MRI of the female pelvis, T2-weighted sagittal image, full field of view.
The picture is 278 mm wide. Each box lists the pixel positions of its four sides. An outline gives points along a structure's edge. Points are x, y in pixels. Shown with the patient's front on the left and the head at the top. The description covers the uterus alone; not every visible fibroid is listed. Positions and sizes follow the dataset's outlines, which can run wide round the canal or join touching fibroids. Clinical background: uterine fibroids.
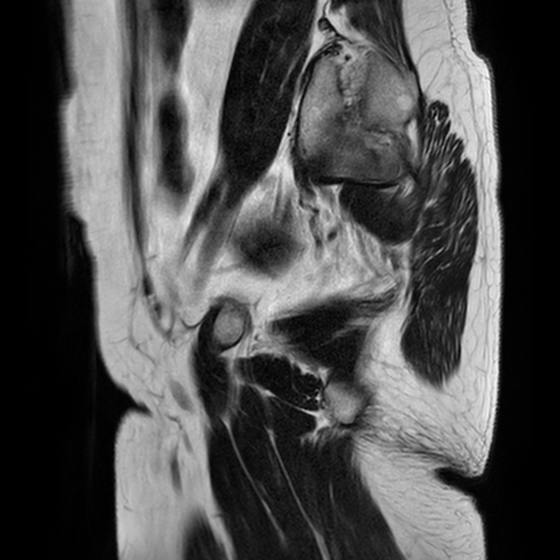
This image runs through the lateral part of the uterus, away from the endometrium.
The uterus is seen at outline (258, 218) (273, 220) (300, 241) (295, 260) (286, 271) (273, 278) (250, 272) (230, 249) (231, 234).